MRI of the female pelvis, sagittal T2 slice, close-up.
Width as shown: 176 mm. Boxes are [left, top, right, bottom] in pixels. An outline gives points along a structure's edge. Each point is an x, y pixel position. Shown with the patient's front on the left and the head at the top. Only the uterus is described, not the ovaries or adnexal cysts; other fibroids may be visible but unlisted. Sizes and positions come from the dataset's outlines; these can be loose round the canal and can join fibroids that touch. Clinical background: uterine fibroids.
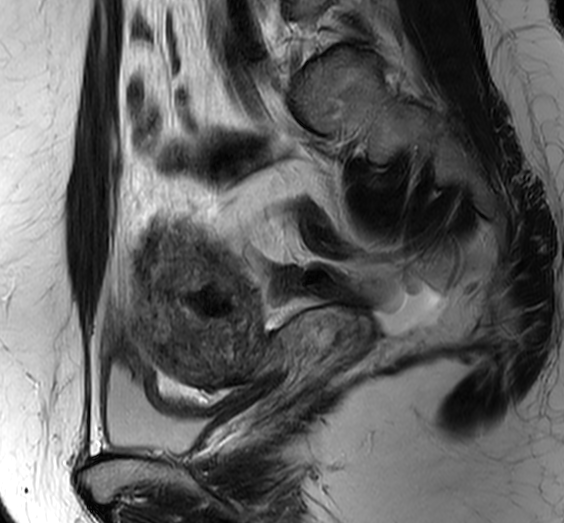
Level: through the lateral part of the uterus, away from the endometrium. A 16 x 12 mm intramural fibroid is seen. On T2 it is hypointense relative to the myometrium.
[{"name": "uterus with any fibroids", "at": "outline 157,213 202,223 249,268 269,345 259,376 191,387 166,375 132,338 127,308 134,260"}, {"name": "fibroid", "at": "outline 208,283 224,286 230,293 232,304 231,308 221,316 205,320 186,306 183,298"}]